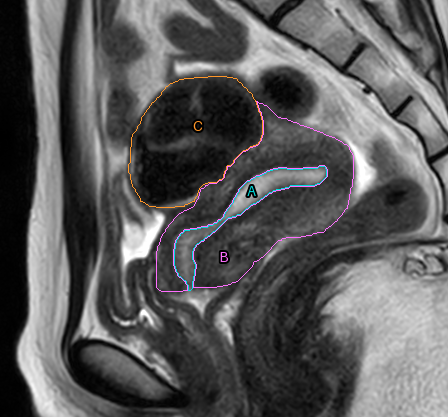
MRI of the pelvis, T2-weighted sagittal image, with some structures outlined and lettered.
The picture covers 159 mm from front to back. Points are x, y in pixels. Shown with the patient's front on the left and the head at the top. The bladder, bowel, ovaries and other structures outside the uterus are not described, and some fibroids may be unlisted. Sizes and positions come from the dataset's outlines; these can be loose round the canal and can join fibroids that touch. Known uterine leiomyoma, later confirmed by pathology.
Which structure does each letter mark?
A: endometrial and endocervical canal
B: myometrium and cervical stroma
C: leiomyoma
The plane lies through the endometrial and endocervical canals. Size of the uterus in this plane: 8.5 x 7.5 cm, leiomyomas included. There is a 5.5 x 3.9 cm subserosal leiomyoma off the anterior body. On T2 it is hypointense relative to the myometrium.